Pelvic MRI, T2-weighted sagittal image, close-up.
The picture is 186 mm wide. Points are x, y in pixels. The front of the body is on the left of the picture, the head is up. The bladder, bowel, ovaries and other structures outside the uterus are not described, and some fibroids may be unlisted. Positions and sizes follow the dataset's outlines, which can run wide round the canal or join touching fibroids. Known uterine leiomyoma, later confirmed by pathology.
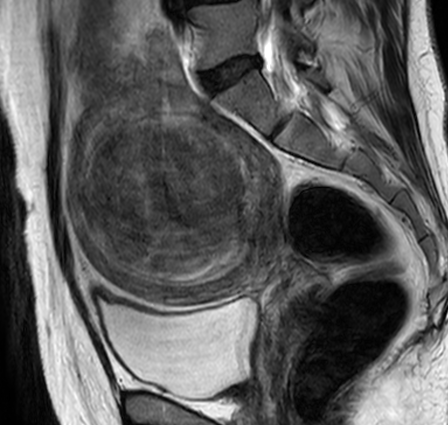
The slice passes through the lateral part of the uterus, away from the endometrium. A 76 x 71 mm fibroid is seen. It is about isointense to the myometrium on T2.
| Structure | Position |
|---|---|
| myometrium | (263, 257) |
| fibroid | (166, 198) |